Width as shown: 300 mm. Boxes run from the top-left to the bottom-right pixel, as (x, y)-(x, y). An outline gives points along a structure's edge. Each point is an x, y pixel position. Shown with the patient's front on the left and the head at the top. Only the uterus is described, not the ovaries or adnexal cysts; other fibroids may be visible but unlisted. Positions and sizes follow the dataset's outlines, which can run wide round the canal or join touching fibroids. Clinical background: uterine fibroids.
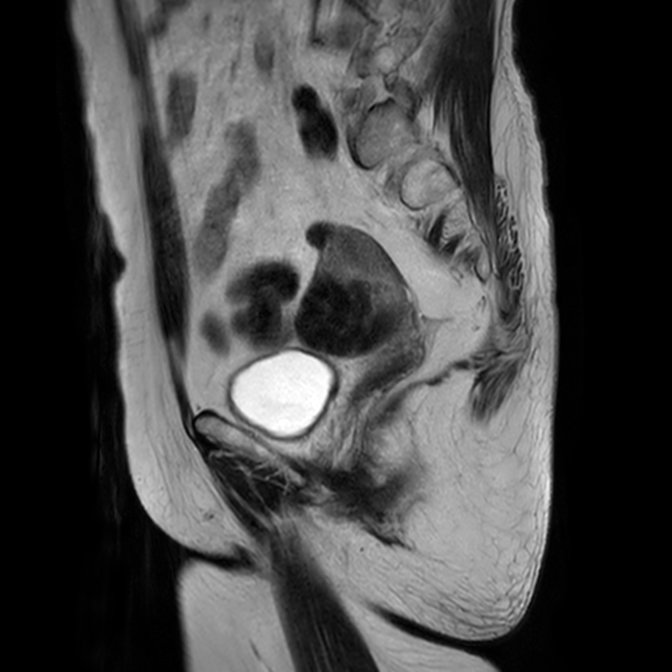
MRI of the uterus, sagittal T2 slice, full field of view.
The plane lies through the myometrium, with the endometrium out of plane. At least two myomas are seen. Myoma 1: 45 x 40 mm, intramural/subserosal. Myoma 2: 13 x 13 mm, subserosal. Both are T2 hypointense to the myometrium. Myoma 1 lies mostly within the myometrium and has a subserosal part.
Whole uterus: box (295, 221)-(422, 389).
Myoma 1 occupies box (295, 273)-(395, 358).
Myoma 2 is seen at box (306, 221)-(330, 248).